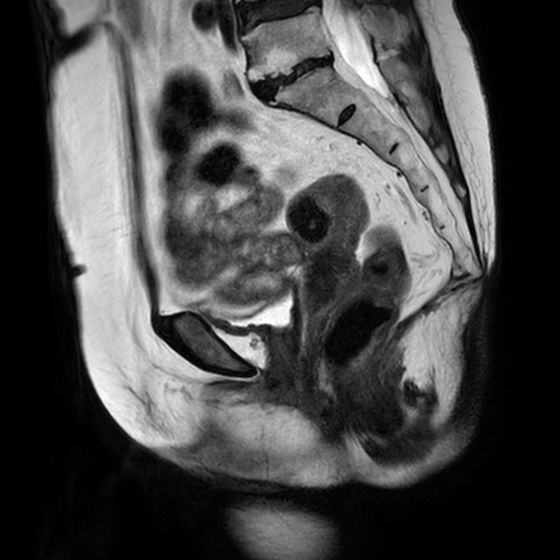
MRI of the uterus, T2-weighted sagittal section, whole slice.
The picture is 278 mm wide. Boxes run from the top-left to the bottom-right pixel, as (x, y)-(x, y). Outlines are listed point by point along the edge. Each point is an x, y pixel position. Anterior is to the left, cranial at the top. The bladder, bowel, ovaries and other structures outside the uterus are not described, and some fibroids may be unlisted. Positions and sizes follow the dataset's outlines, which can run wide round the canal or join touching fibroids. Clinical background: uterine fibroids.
The slice passes through the myometrium beside the endometrial canal. An intramural fibroid measures 24 x 20 mm. It is hypointense to the myometrium on T2.
Uterus with any fibroids: outline (327, 175) (344, 175) (355, 185) (366, 204) (367, 223) (353, 251) (358, 268) (355, 281) (315, 313) (306, 307) (306, 249) (289, 227) (288, 204).
The fibroid lies at outline (308, 196) (313, 197) (327, 212) (330, 219) (326, 234) (322, 239) (315, 242) (307, 241) (292, 225) (294, 205).